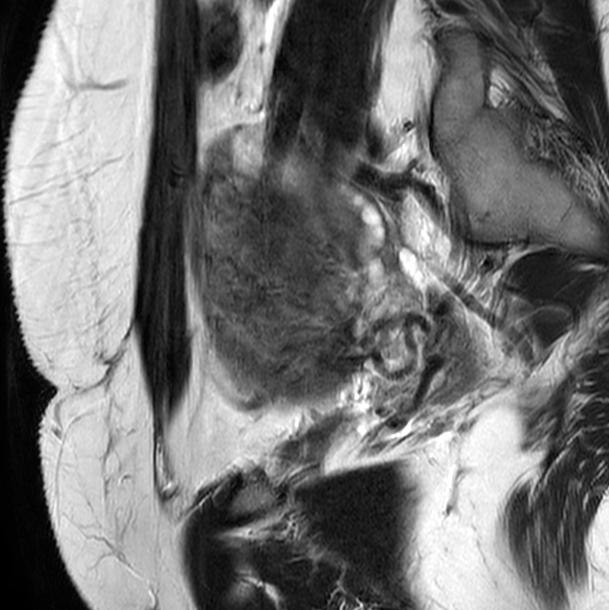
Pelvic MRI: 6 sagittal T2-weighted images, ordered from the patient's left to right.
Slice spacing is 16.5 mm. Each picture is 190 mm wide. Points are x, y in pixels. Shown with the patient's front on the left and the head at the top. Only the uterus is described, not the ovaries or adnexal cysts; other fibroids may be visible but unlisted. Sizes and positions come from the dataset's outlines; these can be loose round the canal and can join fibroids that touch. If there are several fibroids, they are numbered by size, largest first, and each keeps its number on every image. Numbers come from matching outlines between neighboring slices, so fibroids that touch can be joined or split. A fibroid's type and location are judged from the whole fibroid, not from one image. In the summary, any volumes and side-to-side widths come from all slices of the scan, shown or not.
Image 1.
The slice passes through the left lateral part of the uterus, away from the endometrium.
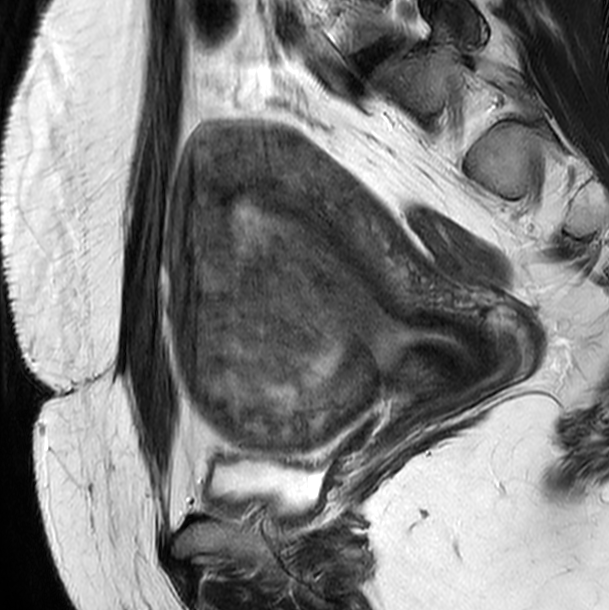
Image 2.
The slice passes through the endometrial and endocervical canals. There is a 43 x 38 mm leiomyoma.
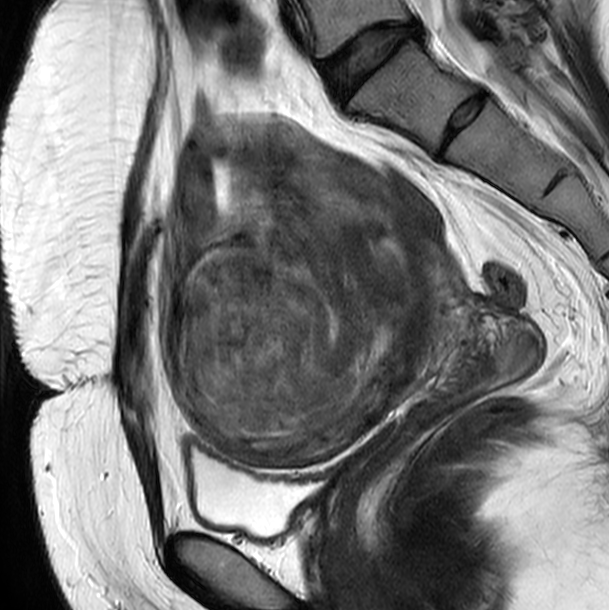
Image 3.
The plane lies through the body of the uterus and its endometrium. An intramural/subserosal leiomyoma measures 83 x 69 mm. It is T2 isointense to the myometrium.
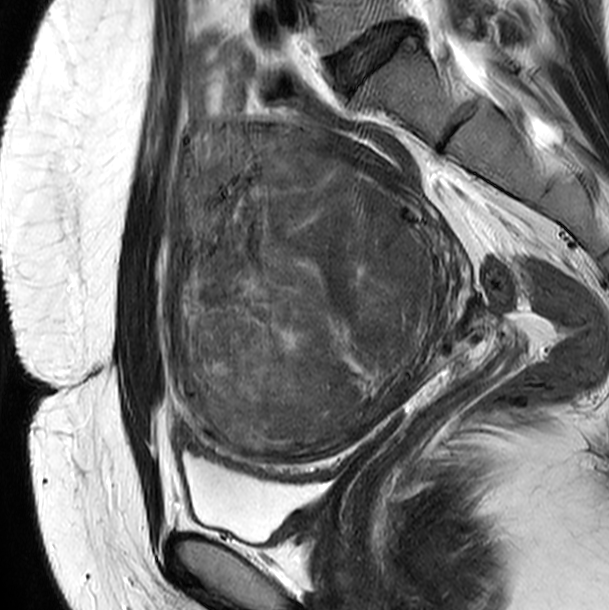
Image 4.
The slice passes through the right lateral part of the uterus, away from the endometrium. There is a 96 x 81 mm intramural/subserosal leiomyoma. It bulges the serosal contour. It is T2 isointense to the myometrium.
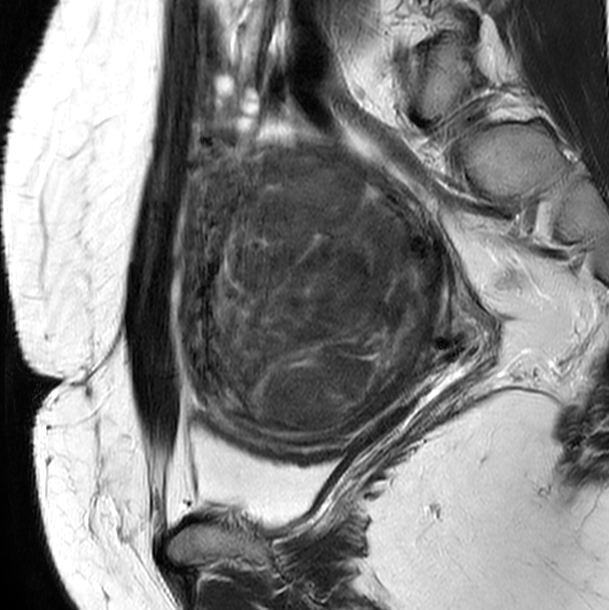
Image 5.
This image runs through the right lateral part of the uterus. An 84 x 68 mm intramural/subserosal leiomyoma is seen. It is about isointense to the myometrium on T2.
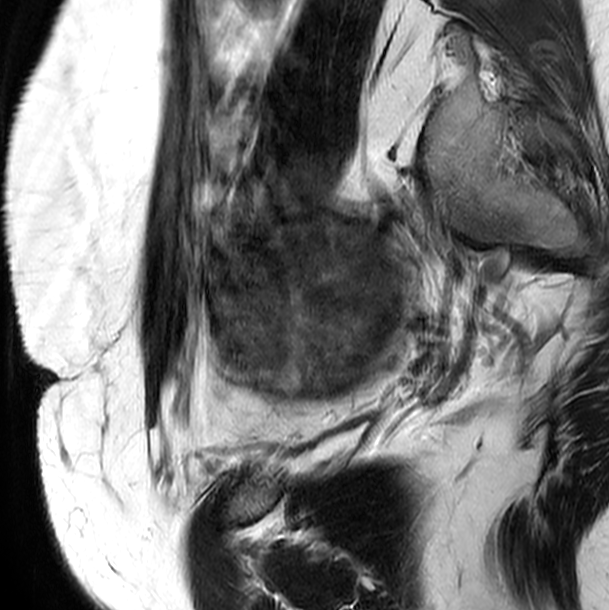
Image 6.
This image runs through the right lateral part of the uterus. There is a 62 x 54 mm intramural/subserosal leiomyoma.
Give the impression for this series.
- With any fibroids the uterus measures about 126 x 99 x 99 mm (two sagittal diameters x width) and 640 mL.
- One leiomyoma is recorded.
- The leiomyoma (image 4): 96 x 81 x 82 mm, intramural/subserosal, T2 isointense to the myometrium.